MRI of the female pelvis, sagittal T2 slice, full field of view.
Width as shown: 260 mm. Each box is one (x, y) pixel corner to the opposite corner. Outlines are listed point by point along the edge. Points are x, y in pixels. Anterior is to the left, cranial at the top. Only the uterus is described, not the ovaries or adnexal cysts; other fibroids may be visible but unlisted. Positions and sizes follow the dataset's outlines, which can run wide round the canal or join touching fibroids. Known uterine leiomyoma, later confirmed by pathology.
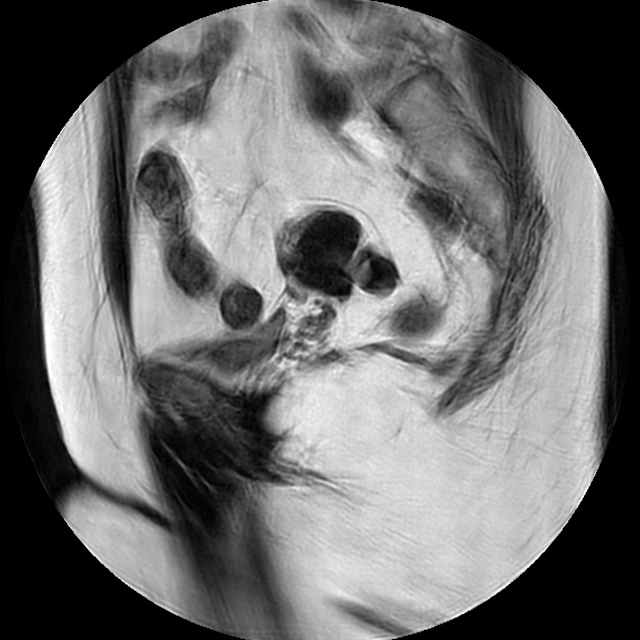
Level: through the lateral part of the uterus, away from the endometrium. A 35 x 29 mm leiomyoma is seen. On T2 it is hypointense relative to the myometrium.